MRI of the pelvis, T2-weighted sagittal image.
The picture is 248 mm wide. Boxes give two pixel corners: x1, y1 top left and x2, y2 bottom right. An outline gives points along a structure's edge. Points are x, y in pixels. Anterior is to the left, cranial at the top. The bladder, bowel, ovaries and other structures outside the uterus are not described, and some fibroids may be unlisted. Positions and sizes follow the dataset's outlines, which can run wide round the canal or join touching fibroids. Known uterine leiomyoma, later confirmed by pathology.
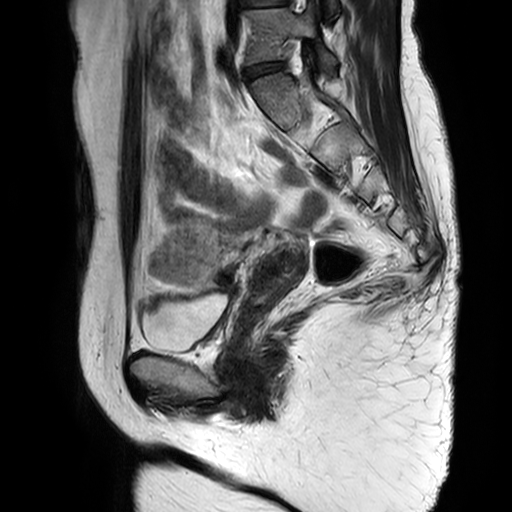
The slice passes through the lateral part of the uterus. An intramural/subserosal fibroid at (224, 276) measures 12 x 9 mm. It lies mostly within the myometrium and has a subserosal part. On T2 it is hypointense relative to the myometrium.